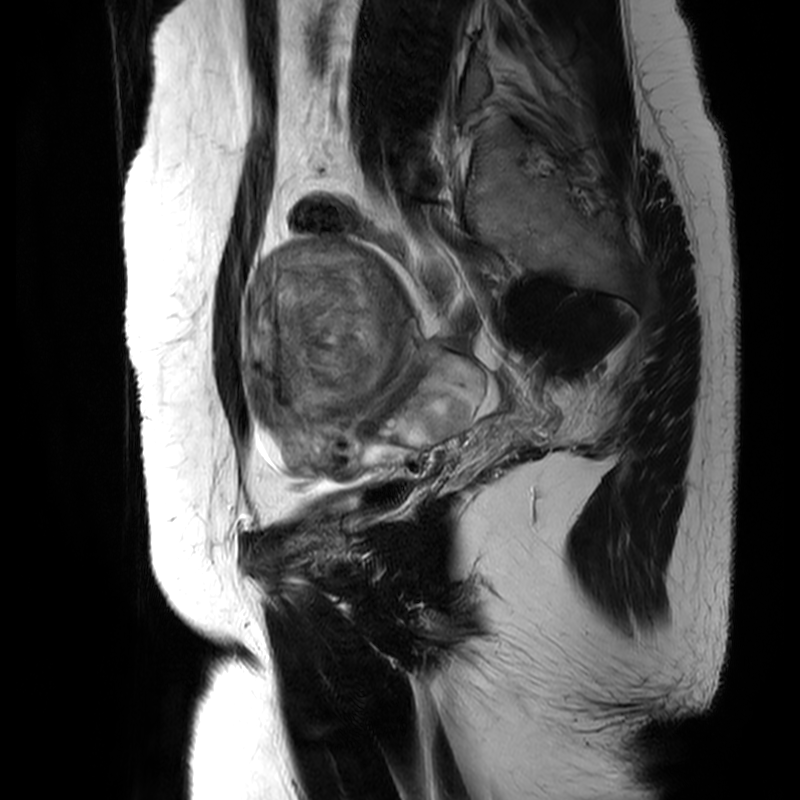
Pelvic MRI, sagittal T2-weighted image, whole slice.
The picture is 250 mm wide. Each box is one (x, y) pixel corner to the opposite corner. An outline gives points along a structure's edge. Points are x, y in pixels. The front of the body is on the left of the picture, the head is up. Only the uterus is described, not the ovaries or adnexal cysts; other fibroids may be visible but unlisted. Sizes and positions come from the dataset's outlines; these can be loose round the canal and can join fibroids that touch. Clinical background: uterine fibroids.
The slice passes through the lateral part of the uterus. A 5.1 x 4.8 cm myoma is seen.
[{"name": "whole uterus", "at": "box (245, 235) to (424, 474)"}, {"name": "myoma", "at": "box (252, 248) to (398, 408)"}]